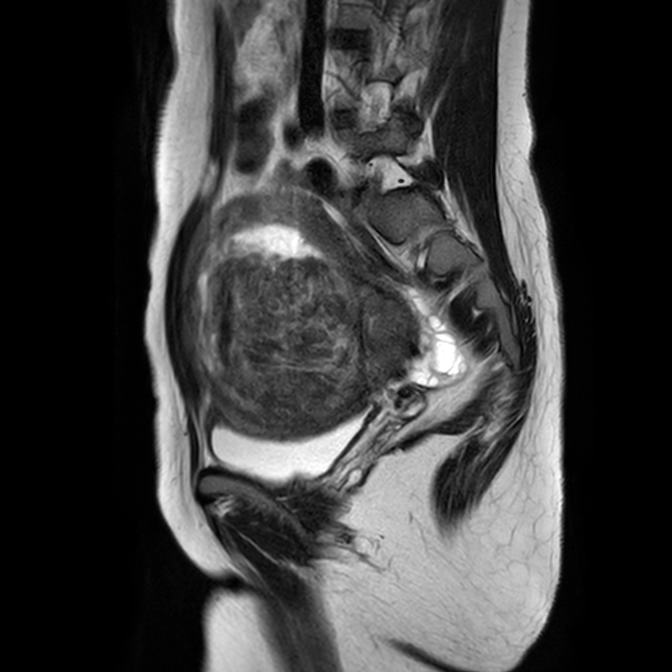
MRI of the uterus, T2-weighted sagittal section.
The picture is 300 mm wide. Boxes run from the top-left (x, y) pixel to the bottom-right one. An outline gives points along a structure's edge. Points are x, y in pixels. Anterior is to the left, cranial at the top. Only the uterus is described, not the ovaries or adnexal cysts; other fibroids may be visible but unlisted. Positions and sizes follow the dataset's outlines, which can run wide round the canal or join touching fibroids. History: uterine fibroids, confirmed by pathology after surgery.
The slice passes through the lateral part of the uterus, away from the endometrium. This slice shows at least two leiomyomas. Leiomyoma 1: 87 x 74 mm, heterogeneous T2 signal. Leiomyoma 2: 32 x 21 mm, T2 isointense to the myometrium.
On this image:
- Whole uterus: outline 279,193 322,201 410,304 418,322 416,353 396,382 321,426 299,429 263,429 238,422 209,393 188,341 188,264 195,236 213,212 237,198
- Leiomyoma 1: outline 253,223 292,224 339,266 351,287 357,311 351,365 330,394 311,406 289,411 246,407 223,387 197,345 201,302 196,282 204,254 218,237
- Leiomyoma 2: outline 372,298 379,298 397,306 408,326 408,339 402,355 399,361 391,365 372,360 364,343 365,302